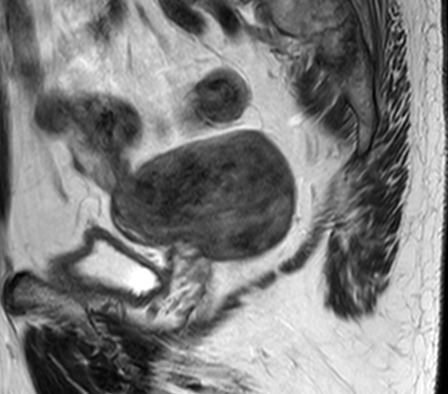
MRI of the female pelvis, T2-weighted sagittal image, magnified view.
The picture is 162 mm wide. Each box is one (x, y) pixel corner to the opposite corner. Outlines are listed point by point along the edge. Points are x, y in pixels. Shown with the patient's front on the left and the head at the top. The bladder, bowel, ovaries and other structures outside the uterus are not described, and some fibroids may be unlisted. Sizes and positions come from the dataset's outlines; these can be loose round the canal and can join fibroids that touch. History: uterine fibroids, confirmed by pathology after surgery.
Level: through fibroid tissue at the edge of the uterus. A fibroid measures 6.8 x 4.9 cm.